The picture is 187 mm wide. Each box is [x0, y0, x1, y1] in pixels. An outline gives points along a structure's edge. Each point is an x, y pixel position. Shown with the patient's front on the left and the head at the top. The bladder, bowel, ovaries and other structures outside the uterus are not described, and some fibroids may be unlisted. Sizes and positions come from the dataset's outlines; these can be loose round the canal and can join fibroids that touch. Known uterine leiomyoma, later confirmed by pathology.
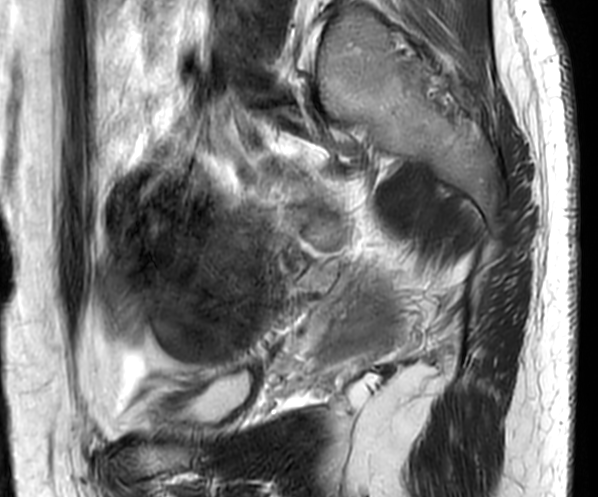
MRI of the pelvis, T2-weighted sagittal image, cropped.
The plane lies through the lateral part of the uterus, away from the endometrium. A 6.7 x 4.2 cm subserosal myoma is seen. More than half of it projects beyond the myometrium. It is hypointense to the myometrium on T2.
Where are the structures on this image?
Uterus with any fibroids (part 1): box [102, 164, 312, 361].
The uterus with any fibroids (part 2) is seen at box [317, 297, 391, 365].
The myoma is seen at box [102, 164, 275, 361].